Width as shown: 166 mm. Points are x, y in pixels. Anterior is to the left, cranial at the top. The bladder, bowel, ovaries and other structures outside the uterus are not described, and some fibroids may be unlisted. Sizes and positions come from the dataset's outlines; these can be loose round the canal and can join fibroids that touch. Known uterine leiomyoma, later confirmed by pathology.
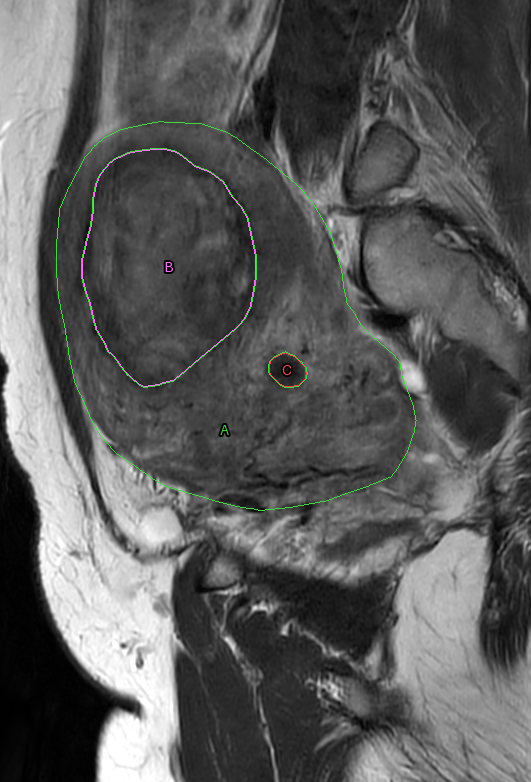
Pelvic MRI, sagittal T2 slice, with lettered outlines.
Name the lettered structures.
A: myometrium
B: fibroid 1
C: fibroid 2
The slice passes through the lateral part of the uterus. At least two fibroids are seen. Fibroid 1 at (169, 267): 75 x 55 mm, intramural, T2 isointense to the myometrium. Fibroid 2 at (287, 370): 12 x 10 mm, intramural, T2 hypointense to the myometrium.